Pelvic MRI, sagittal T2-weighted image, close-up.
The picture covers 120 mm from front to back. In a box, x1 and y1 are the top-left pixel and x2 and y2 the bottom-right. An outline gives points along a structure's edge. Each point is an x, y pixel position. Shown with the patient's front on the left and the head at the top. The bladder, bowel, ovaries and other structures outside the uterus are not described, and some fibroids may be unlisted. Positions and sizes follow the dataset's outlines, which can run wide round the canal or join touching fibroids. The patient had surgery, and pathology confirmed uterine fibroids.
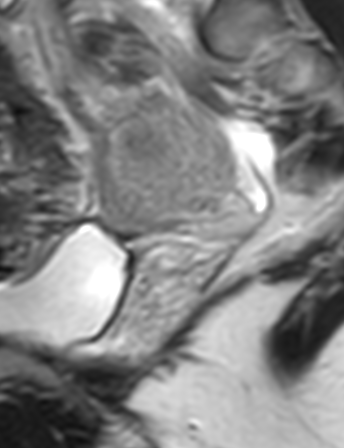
This image runs through the lateral part of the uterus.
Positions:
- Uterus with any fibroids: outline 161,96 209,120 224,139 235,165 233,187 250,213 157,230 118,228 107,220 100,198 111,133 142,102